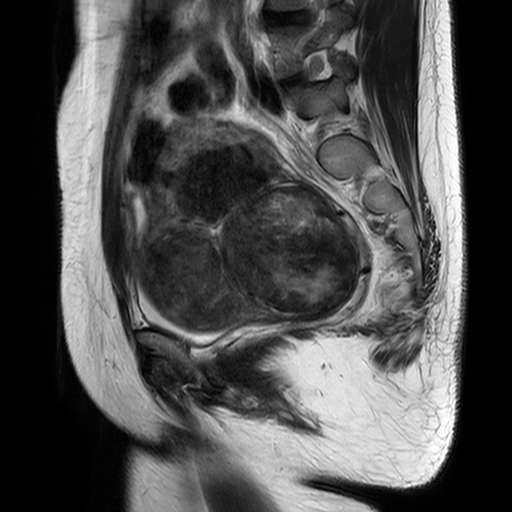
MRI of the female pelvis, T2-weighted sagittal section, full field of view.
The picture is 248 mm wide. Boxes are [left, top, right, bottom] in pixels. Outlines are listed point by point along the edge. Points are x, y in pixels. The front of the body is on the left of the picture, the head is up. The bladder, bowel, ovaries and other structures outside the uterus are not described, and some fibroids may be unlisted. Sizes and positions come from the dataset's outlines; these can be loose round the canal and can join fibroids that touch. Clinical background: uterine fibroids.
This image runs through the lateral part of the uterus, away from the endometrium. At least four leiomyomas are seen. Leiomyoma 1 at (285, 248): 70 x 60 mm, intramural/subserosal, heterogeneous T2 signal. Leiomyoma 2 at (181, 274): 58 x 41 mm, intramural/subserosal, T2 hypointense to the myometrium. Leiomyoma 3 at (211, 181): 47 x 36 mm, T2 hypointense to the myometrium. Leiomyoma 4 at (167, 177): 10 x 8 mm. Leiomyoma 1 lies mostly within the myometrium and has a subserosal part.